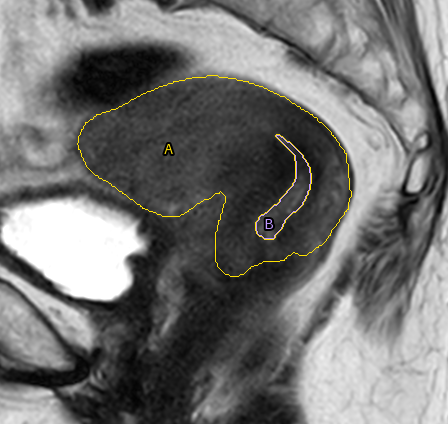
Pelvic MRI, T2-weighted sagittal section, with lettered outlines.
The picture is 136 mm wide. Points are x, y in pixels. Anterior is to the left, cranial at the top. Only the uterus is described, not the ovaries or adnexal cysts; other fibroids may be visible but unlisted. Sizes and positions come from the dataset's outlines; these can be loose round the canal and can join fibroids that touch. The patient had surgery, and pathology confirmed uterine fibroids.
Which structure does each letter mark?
A: myometrium and cervical stroma
B: endocervical canal
The slice passes through the endocervical canal, with the endometrium out of plane.